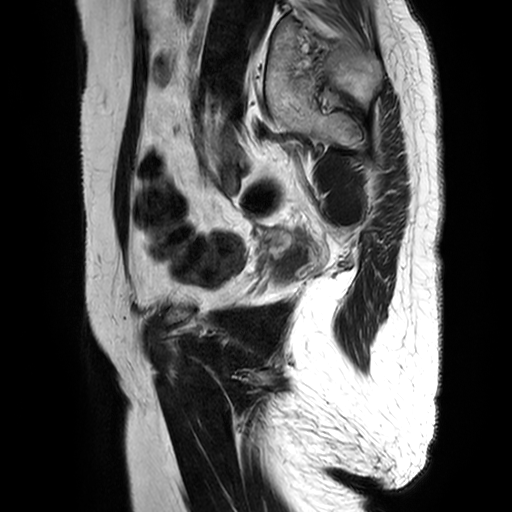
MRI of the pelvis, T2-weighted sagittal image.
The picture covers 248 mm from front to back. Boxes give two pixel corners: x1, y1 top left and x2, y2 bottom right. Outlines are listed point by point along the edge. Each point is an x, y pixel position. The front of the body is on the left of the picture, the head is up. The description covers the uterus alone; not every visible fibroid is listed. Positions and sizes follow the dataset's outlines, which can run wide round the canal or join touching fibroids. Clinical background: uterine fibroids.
The plane lies through the cervix, with little or none of the uterine body in plane.
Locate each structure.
The cervix is seen at box x1=275 y1=247 x2=307 y2=286.